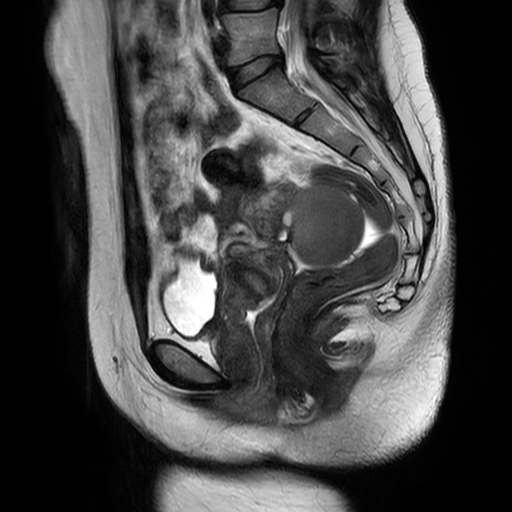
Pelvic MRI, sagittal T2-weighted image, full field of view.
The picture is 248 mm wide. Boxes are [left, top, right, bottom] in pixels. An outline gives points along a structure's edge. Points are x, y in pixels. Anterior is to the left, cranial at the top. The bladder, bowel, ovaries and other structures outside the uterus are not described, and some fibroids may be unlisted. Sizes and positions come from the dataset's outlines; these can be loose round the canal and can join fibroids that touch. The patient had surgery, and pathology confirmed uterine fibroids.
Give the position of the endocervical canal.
Box [246, 273, 265, 297].
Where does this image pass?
The plane lies through the cervix and its canal but beside the endometrium.